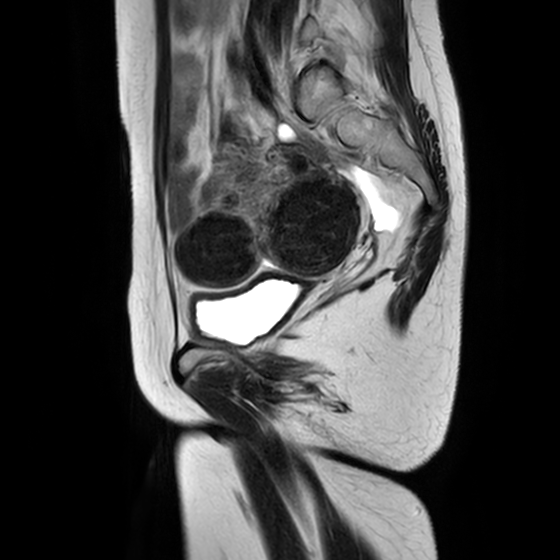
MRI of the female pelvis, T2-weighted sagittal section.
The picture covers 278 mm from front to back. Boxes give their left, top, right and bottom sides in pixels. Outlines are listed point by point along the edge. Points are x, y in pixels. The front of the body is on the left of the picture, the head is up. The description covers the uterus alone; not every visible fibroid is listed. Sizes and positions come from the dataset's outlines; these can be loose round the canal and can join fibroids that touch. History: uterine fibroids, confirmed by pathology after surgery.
Level: through the lateral part of the uterus. Four leiomyomas are recorded on this image. Leiomyoma 1 at (313, 226): 5.3 x 4.4 cm, T2 hypointense to the myometrium. Leiomyoma 2 at (217, 250): 4.2 x 4.0 cm, T2 hypointense to the myometrium. Leiomyoma 3 at (299, 164): 1.1 x 0.9 cm, intramural, T2 hypointense to the myometrium. Leiomyoma 4 at (229, 201): 9 x 8 mm, intramural.